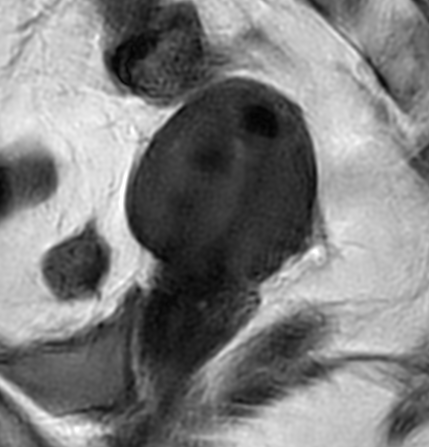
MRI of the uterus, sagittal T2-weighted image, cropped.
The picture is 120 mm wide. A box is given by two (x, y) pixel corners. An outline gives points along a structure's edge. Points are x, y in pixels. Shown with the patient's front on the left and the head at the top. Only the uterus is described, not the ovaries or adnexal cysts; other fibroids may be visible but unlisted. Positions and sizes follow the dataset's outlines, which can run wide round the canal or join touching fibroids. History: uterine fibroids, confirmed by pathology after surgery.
Level: through the myometrium, at the margin of the endometrial canal. This slice shows at least three leiomyomas. Leiomyoma 1: 12 x 10 mm, intramural, T2 hypointense to the myometrium. Leiomyoma 2: 10 x 9 mm, intramural, T2 hypointense to the myometrium. Leiomyoma 3: 7 x 6 mm.
The whole uterus lies at box (128, 79)-(316, 361).
The endometrium lies at box (236, 138)-(243, 162).
Leiomyoma 1 lies at box (240, 105)-(277, 139).
Leiomyoma 2: box (189, 143)-(223, 172).
Leiomyoma 3 is seen at box (172, 192)-(194, 211).